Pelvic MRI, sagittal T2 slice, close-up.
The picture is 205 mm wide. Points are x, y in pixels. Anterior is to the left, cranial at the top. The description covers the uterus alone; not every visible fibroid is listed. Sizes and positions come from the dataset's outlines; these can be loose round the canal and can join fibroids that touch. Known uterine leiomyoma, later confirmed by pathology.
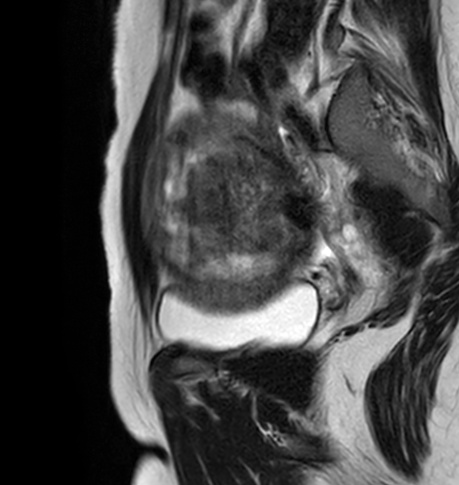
This image runs through the lateral part of the uterus. A myoma measures 69 x 62 mm. It has heterogeneous T2 signal.